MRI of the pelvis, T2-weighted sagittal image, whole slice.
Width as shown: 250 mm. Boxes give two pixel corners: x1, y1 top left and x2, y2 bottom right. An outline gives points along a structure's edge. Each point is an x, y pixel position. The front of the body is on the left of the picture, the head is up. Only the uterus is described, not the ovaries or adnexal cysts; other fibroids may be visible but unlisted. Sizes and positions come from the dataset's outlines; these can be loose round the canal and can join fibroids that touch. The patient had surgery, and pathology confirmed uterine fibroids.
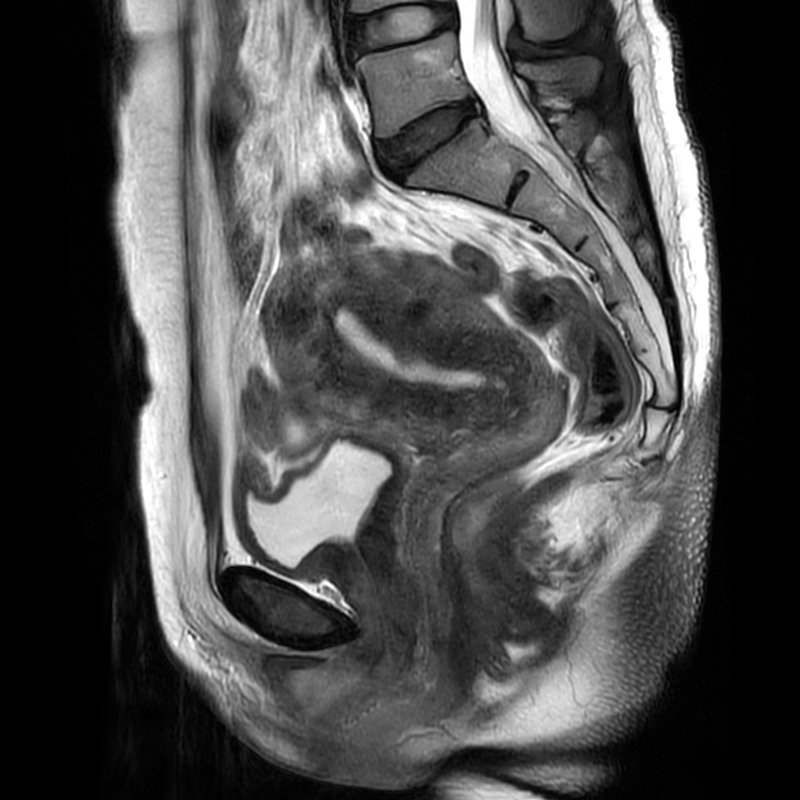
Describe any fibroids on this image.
At least three leiomyomas are seen. Leiomyoma 1 at (286, 311): 2.2 x 1.8 cm, intramural/subserosal, at the fundus. Leiomyoma 2 at (415, 421): 1.5 x 1.4 cm, intramural, low in the anterior body, near the isthmus, T2 isointense to the myometrium. Leiomyoma 3 at (420, 309): 1.0 x 0.8 cm, intramural, in the posterior body, T2 hypointense to the myometrium. Leiomyoma 1 bulges the serosal contour. Leiomyoma 1 lies 7 mm from the endometrium.
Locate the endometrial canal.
Outline 339,308 348,309 373,337 390,347 401,361 418,357 437,367 480,372 483,375 481,382 476,387 461,388 412,382 365,362 336,330 335,313.
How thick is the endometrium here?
Endometrial thickness is about 6 mm here.
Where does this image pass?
This image runs through the endometrial canal.